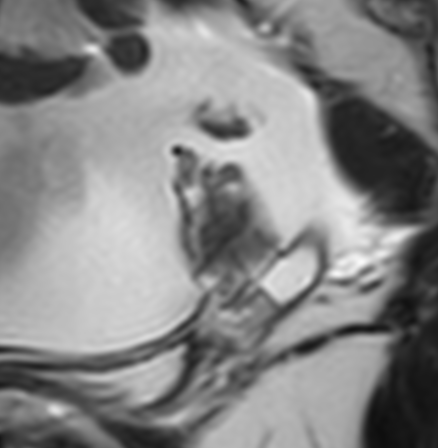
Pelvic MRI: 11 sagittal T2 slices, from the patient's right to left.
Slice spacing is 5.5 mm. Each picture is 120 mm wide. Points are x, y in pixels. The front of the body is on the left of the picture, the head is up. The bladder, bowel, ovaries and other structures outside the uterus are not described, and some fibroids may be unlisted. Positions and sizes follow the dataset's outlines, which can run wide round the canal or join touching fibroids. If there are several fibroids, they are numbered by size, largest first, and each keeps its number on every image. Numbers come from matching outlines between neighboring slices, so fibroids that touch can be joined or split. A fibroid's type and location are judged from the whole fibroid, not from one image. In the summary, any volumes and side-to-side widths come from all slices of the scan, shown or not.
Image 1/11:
Level: through a fibroid, away from the endometrium. A 22 x 19 mm myoma is seen low in the right lateral body, near the isthmus at (224, 233).
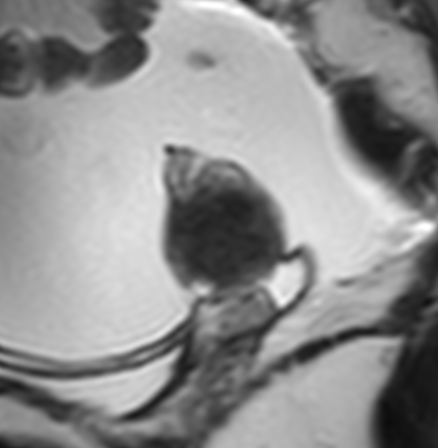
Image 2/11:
Level: through fibroid tissue at the edge of the uterus. A 34 x 30 mm myoma is seen in the right lateral body just above the isthmus. It is heterogeneous on T2, with areas of lower and higher signal.
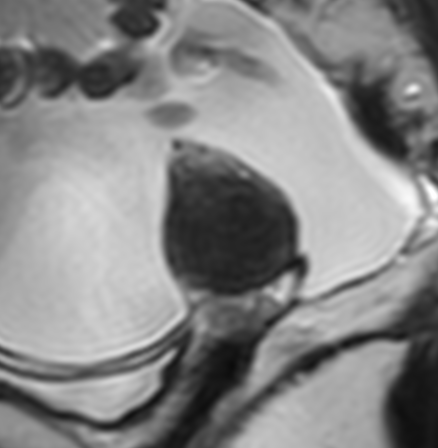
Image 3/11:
The slice passes through the right lateral part of the uterus, away from the endometrium. There is a 29 x 25 mm myoma in the right lateral body just above the isthmus at (224, 235).
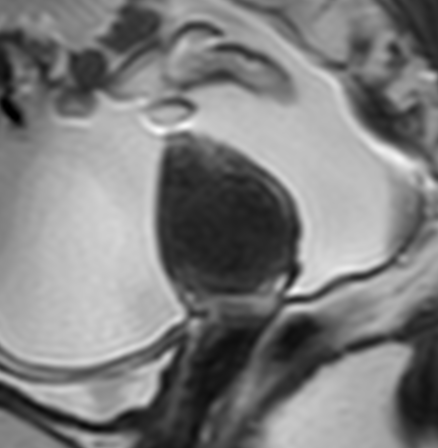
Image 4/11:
Level: through the right lateral part of the uterus. There is a 32 x 27 mm myoma low in the right lateral body, near the isthmus.
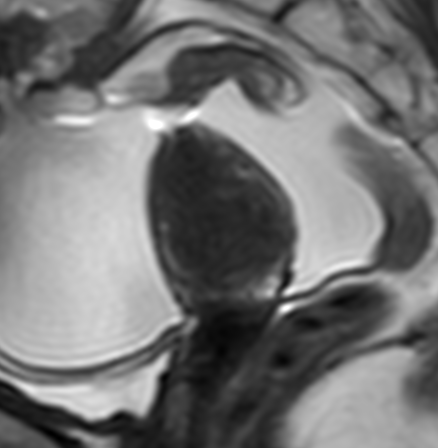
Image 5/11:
Level: through the right lateral part of the uterus, away from the endometrium. There is a 32 x 28 mm myoma in the right lateral body just above the isthmus.
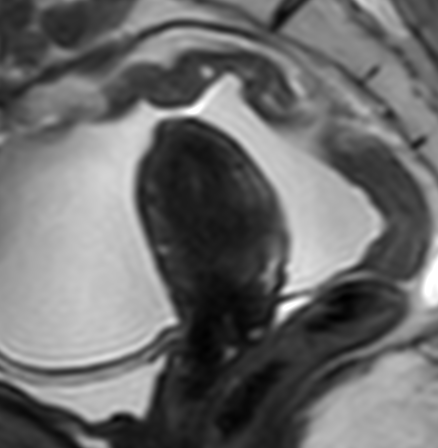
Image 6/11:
Level: through the myometrium, at the margin of the endometrial canal. There are nabothian cysts, up to 4 mm.
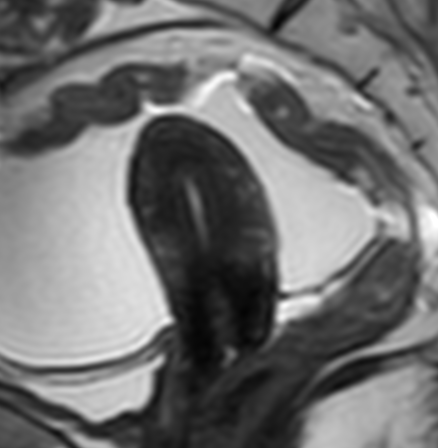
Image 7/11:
The slice passes along the endocervical canal and up the endometrial canal. A 5 mm nabothian cyst is seen.
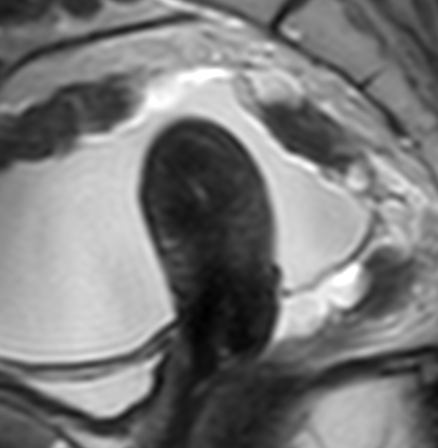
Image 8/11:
Level: through the endocervical canal and the edge of the endometrial canal.
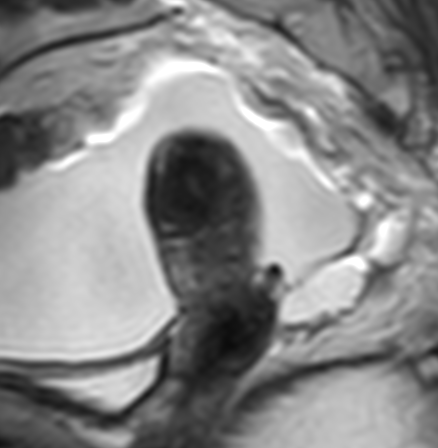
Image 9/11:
The slice passes through the edge of the endometrial canal.
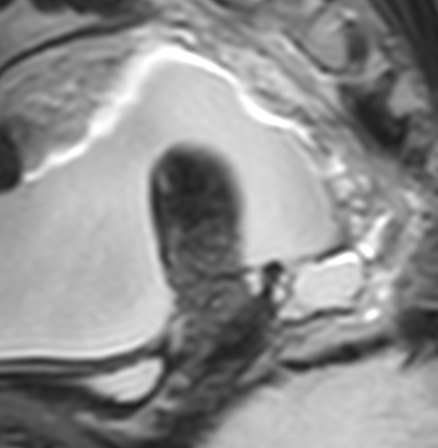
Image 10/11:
This image runs through the left lateral part of the uterus.
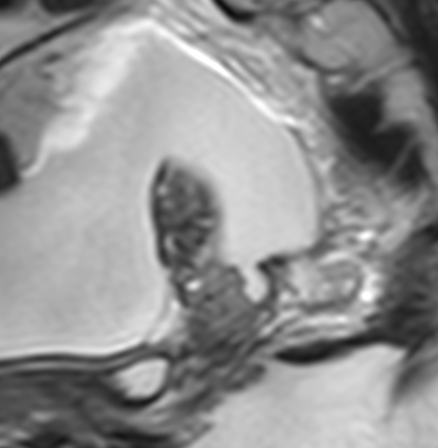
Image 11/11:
Level: through the left lateral part of the uterus, away from the endometrium.
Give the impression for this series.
- With any fibroids the uterus measures about 71 x 37 x 60 mm (two sagittal diameters x width) and 80 mL.
- One myoma is recorded.
- The myoma (image 2): 34 x 30 x 28 mm, low in the right lateral body, near the isthmus, heterogeneous T2 signal.
- Nabothian cysts are present, up to 5 mm.